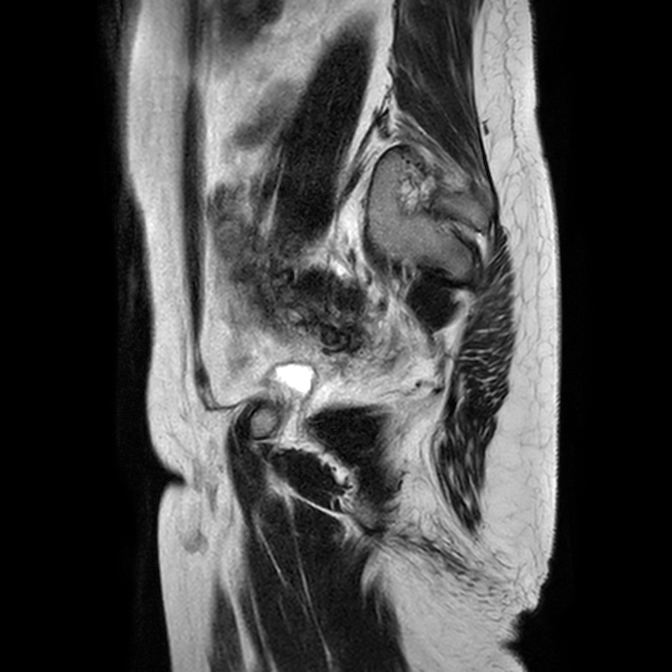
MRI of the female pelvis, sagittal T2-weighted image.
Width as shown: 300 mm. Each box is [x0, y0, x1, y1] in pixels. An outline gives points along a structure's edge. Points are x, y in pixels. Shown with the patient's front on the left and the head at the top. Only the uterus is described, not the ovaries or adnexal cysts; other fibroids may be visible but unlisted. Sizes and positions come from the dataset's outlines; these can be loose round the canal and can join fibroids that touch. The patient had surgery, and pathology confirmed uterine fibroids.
The plane lies through the lateral part of the uterus, away from the endometrium. Two fibroids are recorded on this image. Fibroid 1: 1.6 x 1.5 cm, intramural. Fibroid 2: 1.4 x 1.2 cm, intramural. Both are hypointense to the myometrium on T2.
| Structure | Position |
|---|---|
| uterus | outline 217,189 232,191 300,260 329,267 362,289 368,298 368,318 358,345 327,349 269,324 249,308 206,213 205,199 |
| fibroid 1 | box [301, 269, 333, 301] |
| fibroid 2 | box [335, 286, 360, 313] |